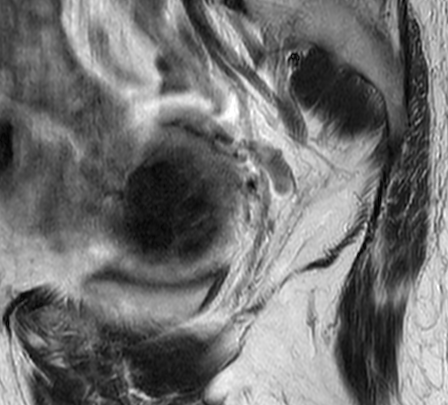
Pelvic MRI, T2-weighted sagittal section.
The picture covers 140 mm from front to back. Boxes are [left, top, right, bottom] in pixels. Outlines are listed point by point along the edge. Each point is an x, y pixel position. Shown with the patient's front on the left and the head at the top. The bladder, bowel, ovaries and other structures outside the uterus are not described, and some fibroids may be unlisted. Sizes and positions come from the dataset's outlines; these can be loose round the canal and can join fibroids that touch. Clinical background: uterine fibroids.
Level: through the lateral part of the uterus, away from the endometrium. A leiomyoma measures 3.8 x 3.1 cm. It is T2 hypointense to the myometrium.